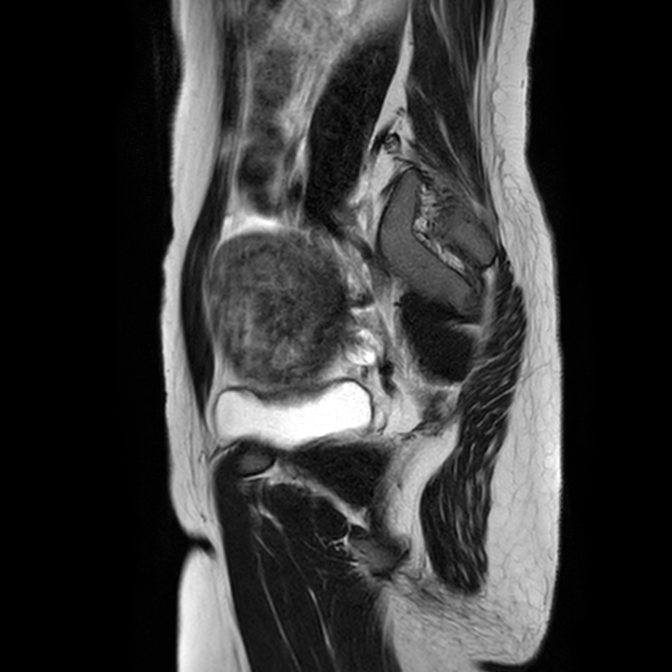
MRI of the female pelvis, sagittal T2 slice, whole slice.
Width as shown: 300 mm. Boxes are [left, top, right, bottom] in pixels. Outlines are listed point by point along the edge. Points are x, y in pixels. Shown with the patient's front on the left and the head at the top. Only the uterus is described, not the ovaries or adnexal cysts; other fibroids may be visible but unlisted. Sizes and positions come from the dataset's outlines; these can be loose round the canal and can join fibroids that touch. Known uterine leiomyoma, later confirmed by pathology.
The plane lies through the lateral part of the uterus. There is a 54 x 51 mm leiomyoma. It is larger on neighboring slices. It is T2 isointense to the myometrium.
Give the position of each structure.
The uterus is seen at box [209, 229, 343, 383].
Leiomyoma: box [225, 249, 338, 362].